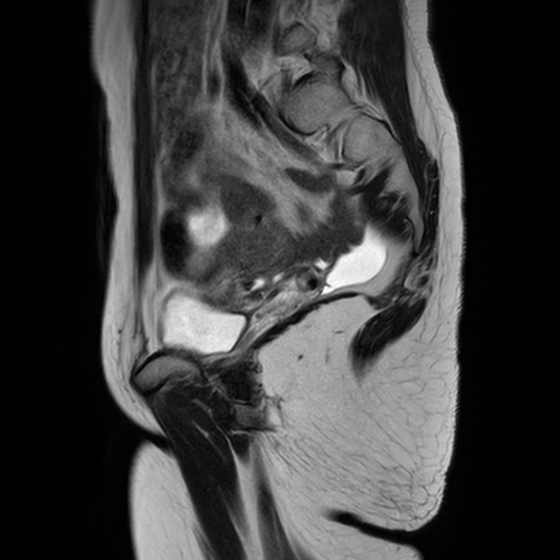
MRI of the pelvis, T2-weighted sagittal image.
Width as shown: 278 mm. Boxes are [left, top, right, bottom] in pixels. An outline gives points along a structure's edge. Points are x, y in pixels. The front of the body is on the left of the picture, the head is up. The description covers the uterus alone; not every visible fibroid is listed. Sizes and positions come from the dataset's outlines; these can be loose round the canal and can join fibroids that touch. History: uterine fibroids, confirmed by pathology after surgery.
The slice passes through the lateral part of the uterus, away from the endometrium.
The whole uterus occupies outline 266,218 276,221 292,238 293,260 248,286 232,269 217,265 216,245 230,229 251,230.